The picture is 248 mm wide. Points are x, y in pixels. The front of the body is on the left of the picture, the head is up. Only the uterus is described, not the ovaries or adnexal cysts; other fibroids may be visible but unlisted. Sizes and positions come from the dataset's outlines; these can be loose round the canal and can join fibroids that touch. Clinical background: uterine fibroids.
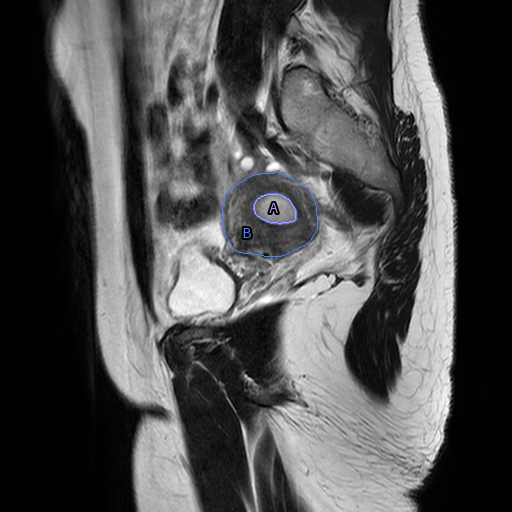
Pelvic MRI, T2-weighted sagittal section, with some structures outlined and lettered.
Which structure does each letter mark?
A: endometrium
B: myometrium
The slice passes through the body of the uterus and its endometrium.